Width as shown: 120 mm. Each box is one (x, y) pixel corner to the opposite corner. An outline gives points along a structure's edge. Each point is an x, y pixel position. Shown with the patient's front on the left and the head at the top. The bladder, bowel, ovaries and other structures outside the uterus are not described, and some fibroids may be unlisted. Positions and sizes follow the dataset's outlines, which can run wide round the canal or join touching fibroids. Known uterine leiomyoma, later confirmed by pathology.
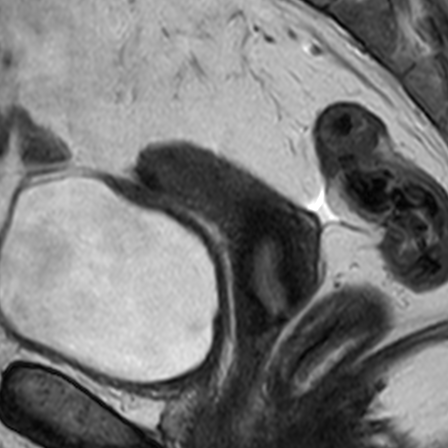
MRI of the female pelvis, T2-weighted sagittal image, magnified view.
The plane lies through the endocervical canal, with the endometrium out of plane. An 8 x 4 mm fibroid is seen. This slice cuts it off-center.
[{"name": "whole uterus", "at": "outline 150,146 205,148 309,215 316,225 314,279 294,311 259,333 240,326 219,229 198,208 145,182 140,158"}, {"name": "endocervical canal", "at": "outline 266,239 276,239 282,250 276,271 286,292 286,309 281,314 264,304 252,282 255,254"}, {"name": "fibroid", "at": "box (139, 170) to (160, 190)"}]